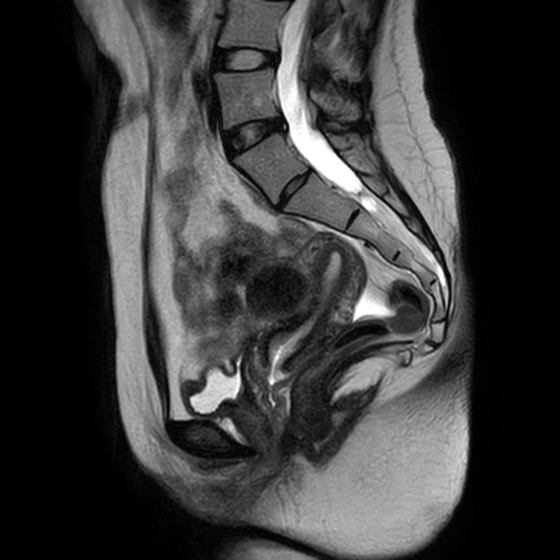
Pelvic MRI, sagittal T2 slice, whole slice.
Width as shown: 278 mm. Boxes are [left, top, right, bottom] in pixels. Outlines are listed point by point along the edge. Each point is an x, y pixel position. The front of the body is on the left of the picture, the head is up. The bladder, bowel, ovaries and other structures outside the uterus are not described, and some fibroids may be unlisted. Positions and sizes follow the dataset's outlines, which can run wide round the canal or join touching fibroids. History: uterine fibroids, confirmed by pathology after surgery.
The plane lies along the endocervical canal and up the endometrial canal. At least three fibroids are seen. Fibroid 1 at (274, 291): 3.2 x 2.6 cm, intramural/subserosal, low in the anterior body, near the isthmus, T2 hypointense to the myometrium. Fibroid 2 at (314, 249): 4 x 3 mm, intramural, at the anterior fundus. Fibroid 3 at (336, 307): 3 x 2 mm.